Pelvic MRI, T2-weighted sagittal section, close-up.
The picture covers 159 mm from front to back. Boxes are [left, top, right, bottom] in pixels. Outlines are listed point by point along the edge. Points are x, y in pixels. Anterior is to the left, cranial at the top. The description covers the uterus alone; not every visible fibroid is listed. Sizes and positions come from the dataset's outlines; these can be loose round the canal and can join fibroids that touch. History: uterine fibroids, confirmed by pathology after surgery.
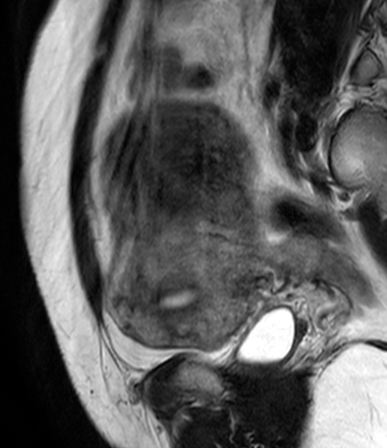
This image runs through the endometrial canal. There is a 4.1 x 3.8 cm leiomyoma. This slice cuts it off-center. It is T2 hypointense to the myometrium.
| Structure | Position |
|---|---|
| uterus | box [99, 101, 267, 346] |
| endometrial canal | box [159, 290, 196, 306] |
| leiomyoma | box [142, 122, 237, 215] |